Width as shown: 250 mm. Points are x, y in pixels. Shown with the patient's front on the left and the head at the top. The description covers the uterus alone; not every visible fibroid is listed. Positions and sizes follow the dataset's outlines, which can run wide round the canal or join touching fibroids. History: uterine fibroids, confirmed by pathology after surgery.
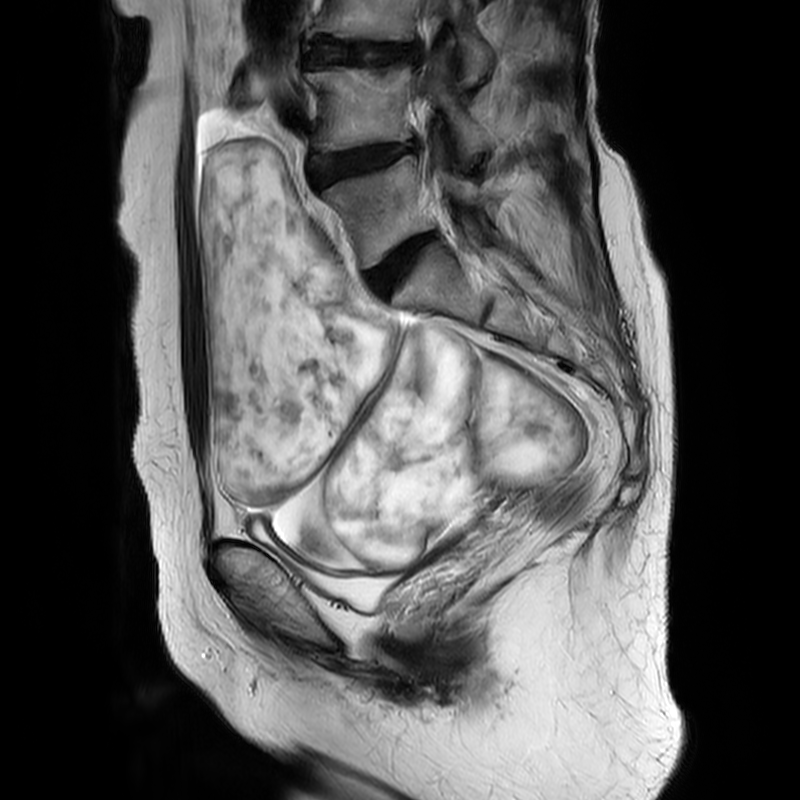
MRI of the uterus, T2-weighted sagittal image, full field of view.
The slice passes through fibroid tissue at the edge of the uterus. A 152 x 97 mm fibroid is seen. It has heterogeneous T2 signal.